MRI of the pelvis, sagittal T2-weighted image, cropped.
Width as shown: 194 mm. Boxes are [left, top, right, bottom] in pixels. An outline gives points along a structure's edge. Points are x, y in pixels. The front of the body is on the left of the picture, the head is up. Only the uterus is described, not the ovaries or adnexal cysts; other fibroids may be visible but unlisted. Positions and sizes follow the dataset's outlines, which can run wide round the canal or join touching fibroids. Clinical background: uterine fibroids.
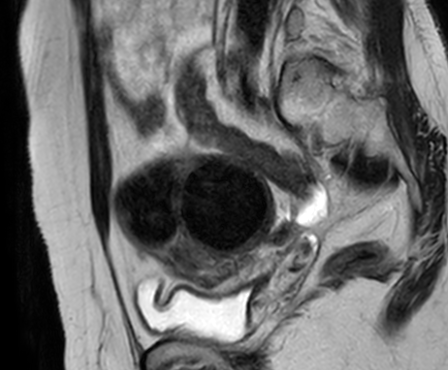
This image runs through the lateral part of the uterus. At least two leiomyomas are seen. Leiomyoma 1: 40 x 37 mm, intramural. Leiomyoma 2: 36 x 30 mm, intramural. Both are hypointense to the myometrium on T2.
[{"name": "uterus with any fibroids", "at": "box [114, 152, 274, 288]"}, {"name": "leiomyoma 1", "at": "box [183, 159, 266, 249]"}, {"name": "leiomyoma 2", "at": "box [121, 164, 181, 245]"}]